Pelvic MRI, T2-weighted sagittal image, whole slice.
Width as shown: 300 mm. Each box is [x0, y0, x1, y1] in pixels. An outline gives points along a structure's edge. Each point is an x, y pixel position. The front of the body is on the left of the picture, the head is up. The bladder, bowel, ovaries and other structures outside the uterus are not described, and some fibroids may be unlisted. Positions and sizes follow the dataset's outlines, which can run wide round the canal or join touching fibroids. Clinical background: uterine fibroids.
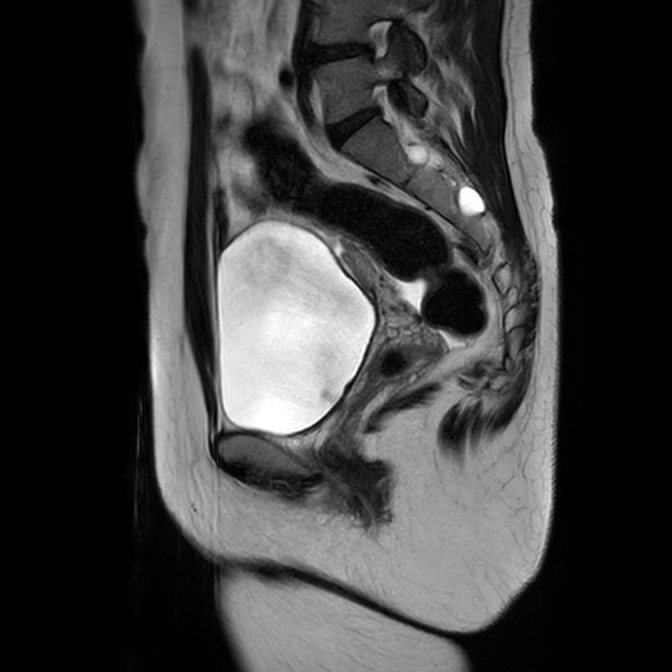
This image runs through the lateral part of the uterus, away from the endometrium.
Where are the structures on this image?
The whole uterus lies at outline 342,240 360,249 382,273 395,282 399,295 417,313 414,321 400,326 387,326 383,323 377,294 345,260.